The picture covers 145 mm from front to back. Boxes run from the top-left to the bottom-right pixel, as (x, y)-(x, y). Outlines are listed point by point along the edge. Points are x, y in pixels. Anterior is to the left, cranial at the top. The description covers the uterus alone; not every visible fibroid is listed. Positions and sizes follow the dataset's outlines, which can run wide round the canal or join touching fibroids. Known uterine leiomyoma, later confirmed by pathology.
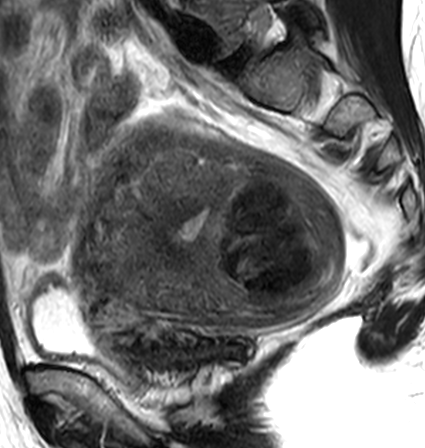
MRI of the female pelvis, sagittal T2 slice.
Findings: This image runs through the endometrial canal. There is a 4.4 x 3.6 cm intramural fibroid. On T2 it is hypointense relative to the myometrium.
Impression: Intramural uterine fibroid, 4.4 x 3.6 cm in this plane.